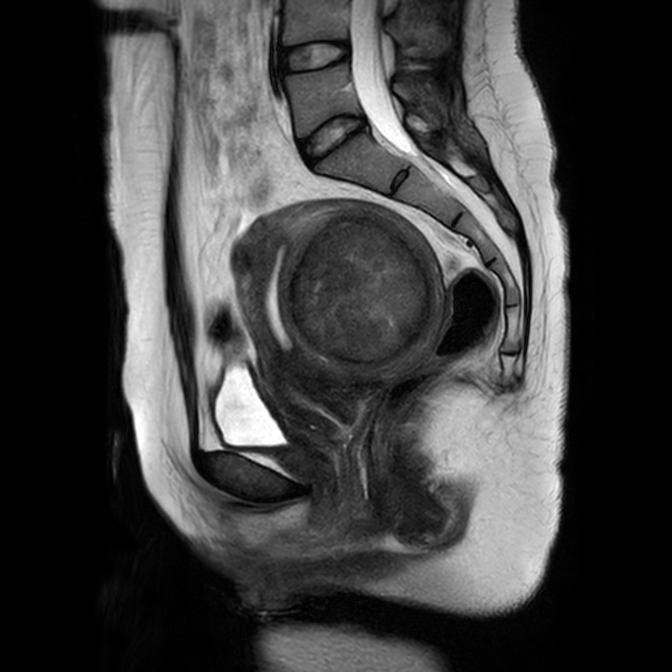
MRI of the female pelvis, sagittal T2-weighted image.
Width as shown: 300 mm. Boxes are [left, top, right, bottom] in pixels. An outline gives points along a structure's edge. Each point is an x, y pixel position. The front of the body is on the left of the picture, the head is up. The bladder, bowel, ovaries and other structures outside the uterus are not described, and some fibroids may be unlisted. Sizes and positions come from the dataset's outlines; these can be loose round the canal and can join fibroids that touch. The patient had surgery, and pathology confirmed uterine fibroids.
Findings: This image runs through the endometrial and endocervical canals. This slice shows at least two fibroids. Fibroid 1: 6.7 x 6.1 cm, intramural, in the posterior body, T2 isointense to the myometrium. Fibroid 2: 1.5 x 1.0 cm, intramural/subserosal, in the anterior body just below the fundus. The endometrium is about 5 mm thick on this image.
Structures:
- Uterus with any fibroids: box [230, 199, 444, 440]
- Endometrium: outline 281,246 283,246 283,252 276,272 276,295 279,316 290,344 290,347 287,348 281,347 274,337 266,309 269,279 276,266 277,251
- Endocervical canal: outline 292,390 314,403 319,403 334,418 344,425 348,429 348,432 346,433 336,426 321,413 297,405 292,398
- Fibroid 1: box [293, 215, 428, 363]
- Fibroid 2: box [230, 242, 250, 274]
Impression: Uterine fibroids; the largest on this image measures 6.7 x 6.1 cm.